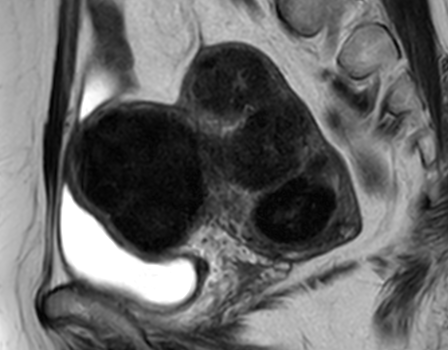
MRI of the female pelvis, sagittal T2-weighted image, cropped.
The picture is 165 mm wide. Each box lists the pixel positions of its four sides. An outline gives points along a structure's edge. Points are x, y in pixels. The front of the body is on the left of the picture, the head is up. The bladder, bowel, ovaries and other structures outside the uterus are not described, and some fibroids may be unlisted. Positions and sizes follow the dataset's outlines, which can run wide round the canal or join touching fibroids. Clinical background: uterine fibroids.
Level: through the lateral part of the uterus. This slice shows at least four fibroids. Fibroid 1: 56 x 48 mm, intramural/subserosal. Fibroid 2: 38 x 29 mm, intramural. Fibroid 3: 36 x 25 mm, intramural. Fibroid 4: 30 x 26 mm, intramural. All are hypointense to the myometrium on T2. Fibroid 1 lies mostly within the myometrium and has a subserosal part.
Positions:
- Uterus: box left=64, top=40, right=360, bottom=261
- Fibroid 1: box left=75, top=110, right=208, bottom=255
- Fibroid 2: box left=252, top=154, right=339, bottom=245
- Fibroid 3: box left=230, top=105, right=307, bottom=188
- Fibroid 4: box left=195, top=51, right=270, bottom=116